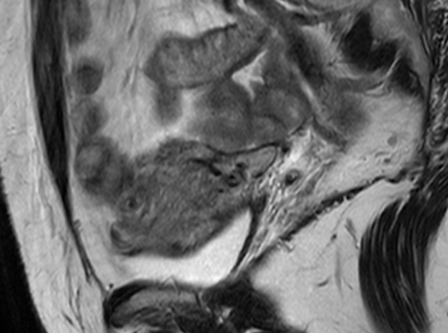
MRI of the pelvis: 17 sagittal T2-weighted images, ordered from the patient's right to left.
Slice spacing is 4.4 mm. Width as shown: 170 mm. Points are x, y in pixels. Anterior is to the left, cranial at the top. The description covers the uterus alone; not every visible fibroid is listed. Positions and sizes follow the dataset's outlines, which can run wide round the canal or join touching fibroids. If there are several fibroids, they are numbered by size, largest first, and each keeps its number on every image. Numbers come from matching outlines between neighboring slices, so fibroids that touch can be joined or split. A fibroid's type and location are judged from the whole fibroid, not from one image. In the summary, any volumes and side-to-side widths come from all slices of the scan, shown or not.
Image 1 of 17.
Level: through the right lateral part of the uterus, away from the endometrium. Points: myometrium (174, 200).
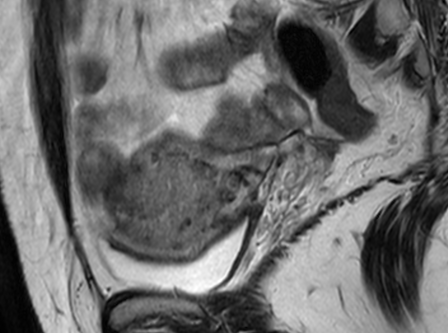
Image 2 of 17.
The plane lies through the right lateral part of the uterus. Points: myometrium (168, 192).
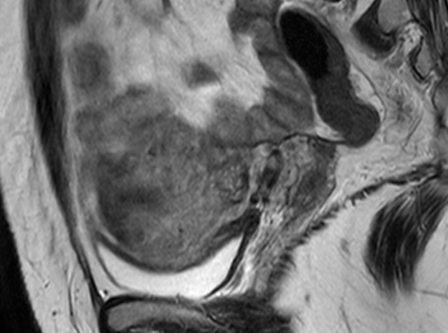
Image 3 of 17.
The plane lies through the right lateral part of the uterus, away from the endometrium. Points: myometrium (166, 191).
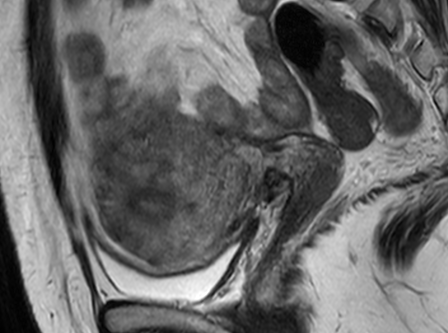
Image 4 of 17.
The slice passes through the myometrium, at the margin of the endometrial canal. Points: myometrium (205, 174), endometrium (146, 205).
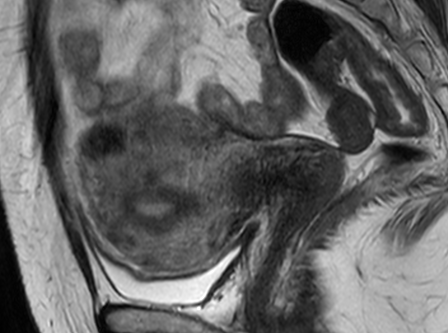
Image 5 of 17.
The plane lies through the endometrial canal. At least three fibroids are seen. Fibroid 2: 20 x 14 mm, intramural/subserosal, at the posterior fundus, T2 hypointense to the myometrium. Fibroid 4: 10 x 8 mm, intramural, high in the posterior body, near the fundus, T2 isointense to the myometrium. Fibroid 11: 6 x 4 mm, intramural, in the posterior body just below the fundus. Points: myometrium (215, 178), endometrium (149, 208), fibroid 2 (94, 139), fibroid 4 (140, 144), fibroid 11 (150, 176).
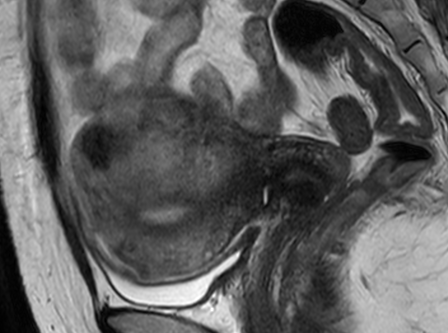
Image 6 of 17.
This image runs along the endocervical canal and up the endometrial canal. This slice shows at least two fibroids. Fibroid 2: 17 x 12 mm, intramural/subserosal, at the posterior fundus, T2 hypointense to the myometrium. Fibroid 12: 5 x 4 mm, intramural/subserosal, at the anterior fundus. Points: myometrium (168, 148), endometrium (163, 215), endocervical canal (297, 176), fibroid 2 (96, 141), fibroid 12 (144, 270).
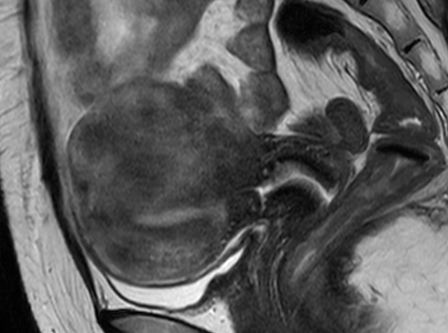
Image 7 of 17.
The slice passes along the endocervical canal and up the endometrial canal. Five fibroids are recorded on this image. Fibroid 1: 21 x 17 mm, at the posterior fundus. Fibroid 2: 15 x 10 mm, intramural/subserosal, at the posterior fundus. Fibroid 6: 8 x 5 mm, intramural, in the fundus. Fibroid 9: 5 x 4 mm, intramural, at the posterior fundus. Fibroid 13: 5 x 4 mm, intramural, in the posterior body. Fibroid 1 is larger on neighboring slices. Points: myometrium (215, 154), endocervical canal (289, 173), endometrium (219, 214), fibroid 1 (149, 176), fibroid 2 (90, 139), fibroid 6 (102, 215), fibroid 9 (84, 183), fibroid 13 (146, 111).
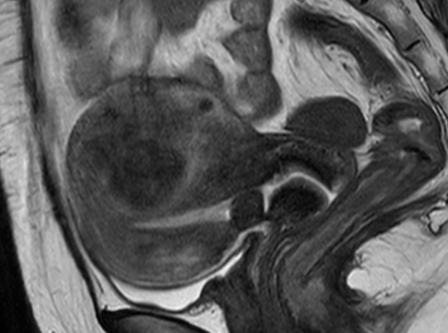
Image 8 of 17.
Level: along the endocervical canal and up the endometrial canal. In this plane the uterus measures 110 x 77 mm, fibroids included. This slice shows at least five fibroids. Fibroid 1: 30 x 26 mm, intramural, in the posterior fundus, T2 hypointense to the myometrium. Fibroid 3: 6 x 4 mm, at the anterior fundus. Fibroid 7: 7 x 6 mm, intramural, in the posterior body just above the isthmus. Fibroid 8: 6 x 4 mm, intramural, at the posterior fundus. Fibroid 10: 5 x 4 mm, intramural, in the posterior fundus. This slice cuts fibroid 1 off-center. Points: myometrium (225, 157), endocervical canal (293, 173), fibroid 1 (146, 176), fibroid 3 (146, 248), fibroid 7 (205, 103), fibroid 8 (129, 130), fibroid 10 (112, 111).
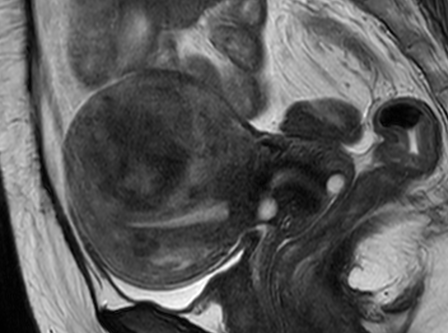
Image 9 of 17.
The slice passes along the endocervical canal and up the endometrial canal. The uterus is 109 x 80 mm on this image, fibroids included. At least two fibroids are seen. Fibroid 1: 42 x 37 mm, intramural, in the posterior fundus. Fibroid 3: 10 x 10 mm, at the anterior fundus. Both are T2 hypointense to the myometrium. At least two nabothian cysts are seen, the largest 10 mm. Points: myometrium (230, 162), endometrium (213, 209), endocervical canal (284, 176), fibroid 1 (138, 164), fibroid 3 (145, 244), nabothian cyst (267, 209), nabothian cyst (336, 181).
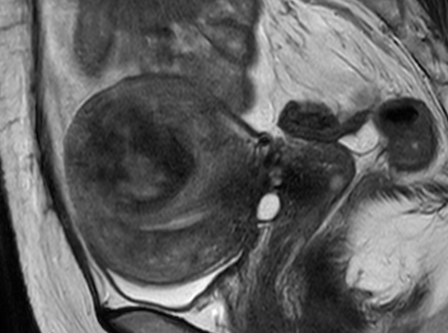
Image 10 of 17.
The slice passes through the body of the uterus and its endometrium. At least one fibroid is seen. Fibroid 1: 45 x 40 mm, intramural, at the posterior fundus, T2 hypointense to the myometrium. There are nabothian cysts, up to 12 mm. Points: myometrium (234, 168), endometrium (187, 219), fibroid 1 (136, 163), nabothian cyst (269, 206), nabothian cyst (336, 181).
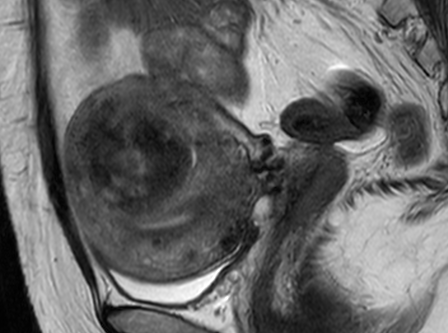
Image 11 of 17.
This image runs through the myometrium, at the margin of the endometrial canal. At least two fibroids are seen. Fibroid 1: 44 x 40 mm, intramural, at the posterior fundus, T2 hypointense to the myometrium. Fibroid 5: 10 x 6 mm, intramural/subserosal, low in the anterior body, near the isthmus. Points: myometrium (232, 167), endometrium (178, 219), fibroid 1 (132, 155), fibroid 5 (229, 243).
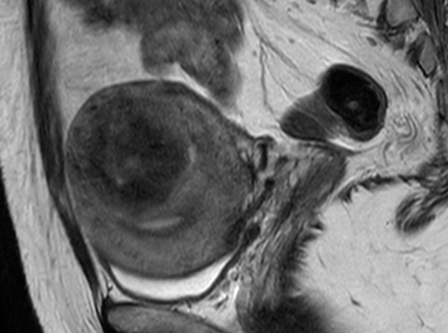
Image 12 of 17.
Level: through the endometrial canal. At least one fibroid is seen. Fibroid 1: 42 x 38 mm, intramural, at the posterior fundus, T2 hypointense to the myometrium. The distance from fibroid 1 to the endometrium is 6 mm. Points: myometrium (214, 196), endometrium (168, 223), fibroid 1 (132, 158).
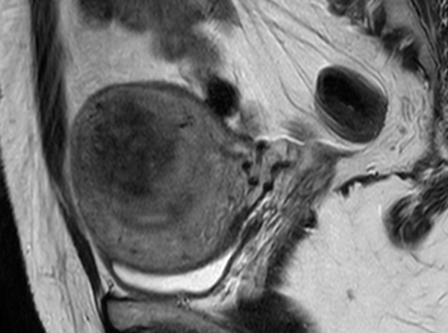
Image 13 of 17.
Level: through the edge of the endometrial canal. At least one fibroid is seen. Fibroid 1: 36 x 30 mm, intramural, at the posterior fundus, T2 hypointense to the myometrium. Points: myometrium (205, 202), endometrium (159, 218), fibroid 1 (138, 148).
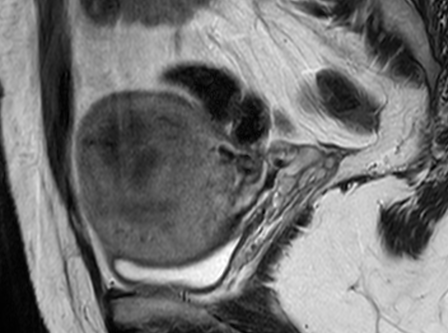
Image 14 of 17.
This image runs through the left lateral part of the uterus. At least one fibroid is seen. Fibroid 1: 32 x 24 mm, intramural, at the posterior fundus, T2 hypointense to the myometrium. Points: myometrium (209, 178), fibroid 1 (125, 141).
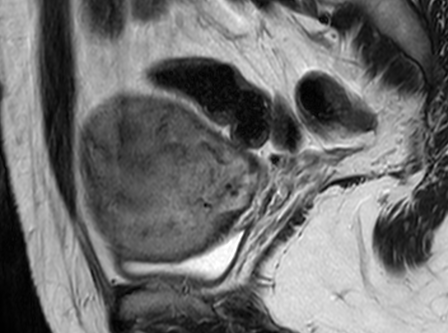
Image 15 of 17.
Level: through the left lateral part of the uterus, away from the endometrium. Points: myometrium (160, 182).
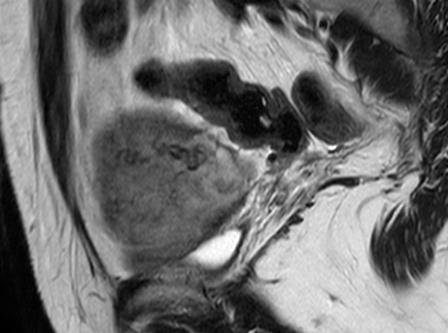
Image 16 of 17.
Level: through the left lateral part of the uterus, away from the endometrium. Points: myometrium (160, 186).
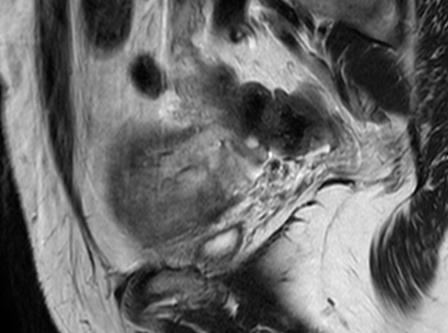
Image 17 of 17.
Level: through the left lateral part of the uterus, away from the endometrium. Points: myometrium (164, 181).
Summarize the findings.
Anteverted uterus. With any fibroids the uterus measures about 109 x 80 x 75 mm (two sagittal diameters x width) and 280 mL. 13 fibroids are numbered. Fibroid 1, the largest (image 10): 45 x 40 x 35 mm, intramural, at the posterior fundus, T2 hypointense to the myometrium. Fibroid 2 (image 5): 20 x 14 mm, intramural/subserosal, in the posterior fundus, T2 hypointense to the myometrium. Fibroid 3 (image 9): 10 x 10 mm, in the anterior fundus, T2 hypointense to the myometrium. Total fibroid volume is about 35 mL. Nabothian cysts are present, up to 12 mm. Pathology after surgery confirmed uterine fibroids.